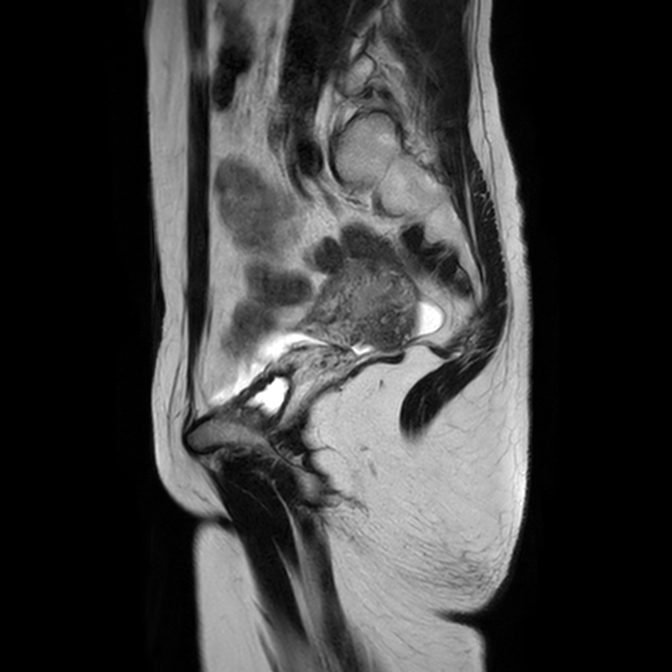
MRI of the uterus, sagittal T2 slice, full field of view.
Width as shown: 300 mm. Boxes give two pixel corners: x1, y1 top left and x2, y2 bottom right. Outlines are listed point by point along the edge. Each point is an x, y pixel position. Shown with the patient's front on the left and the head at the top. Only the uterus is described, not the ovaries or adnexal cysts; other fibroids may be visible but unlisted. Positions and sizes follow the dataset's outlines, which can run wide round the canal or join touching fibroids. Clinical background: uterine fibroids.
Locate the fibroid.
Box x1=367 y1=309 x2=414 y2=349.
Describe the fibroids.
A 23 x 19 mm intramural/subserosal fibroid is seen at (388, 329). It bulges the serosal contour. It is T2 hypointense to the myometrium.
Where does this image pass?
The slice passes through the lateral part of the uterus, away from the endometrium.